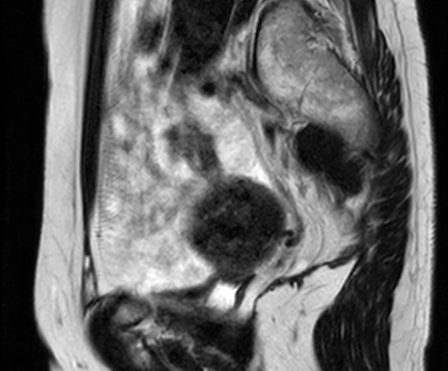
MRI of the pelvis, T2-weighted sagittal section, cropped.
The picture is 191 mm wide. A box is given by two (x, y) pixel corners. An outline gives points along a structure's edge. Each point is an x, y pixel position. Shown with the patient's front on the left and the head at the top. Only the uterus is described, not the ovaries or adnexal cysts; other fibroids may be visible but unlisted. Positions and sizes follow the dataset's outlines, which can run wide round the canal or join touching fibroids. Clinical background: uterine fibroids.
Findings: The slice passes through a fibroid, away from the endometrium. A 44 x 41 mm fibroid is seen. It is hypointense to the myometrium on T2.
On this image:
- Fibroid: box (186, 177)-(285, 270)
Impression: Uterine fibroid, 44 x 41 mm in this plane.